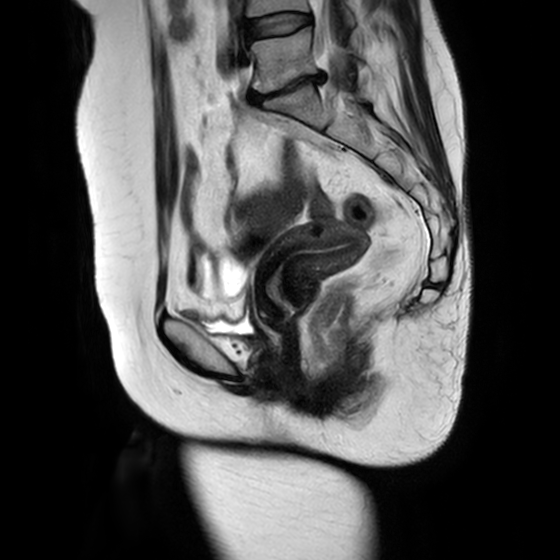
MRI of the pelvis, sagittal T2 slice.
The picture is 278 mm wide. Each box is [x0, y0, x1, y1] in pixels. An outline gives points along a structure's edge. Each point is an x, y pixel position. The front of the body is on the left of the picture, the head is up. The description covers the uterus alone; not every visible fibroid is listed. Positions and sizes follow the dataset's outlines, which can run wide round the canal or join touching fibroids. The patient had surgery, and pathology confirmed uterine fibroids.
The slice passes along the endocervical canal and up the endometrial canal. The uterus lies retroverted. The uterus is 66 x 38 mm on this image, fibroids included. There is a 7 x 6 mm intramural fibroid in the anterior uterine body at (316, 230).